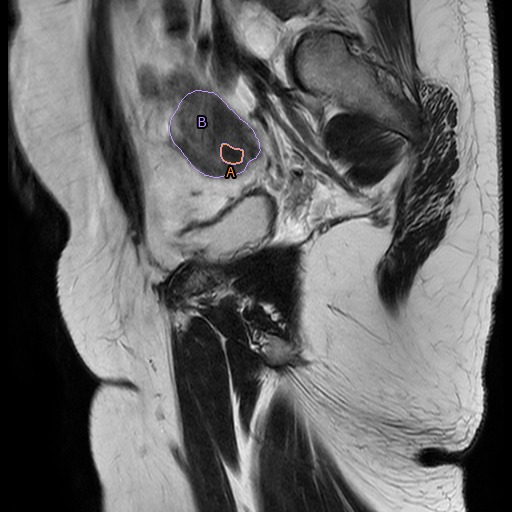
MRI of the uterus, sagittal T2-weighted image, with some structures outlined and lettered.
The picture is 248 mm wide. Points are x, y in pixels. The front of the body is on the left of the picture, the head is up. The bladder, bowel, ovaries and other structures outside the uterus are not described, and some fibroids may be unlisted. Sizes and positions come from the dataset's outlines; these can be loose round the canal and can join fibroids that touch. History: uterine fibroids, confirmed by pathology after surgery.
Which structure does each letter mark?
A: fibroid
B: myometrium
The plane lies through the lateral part of the uterus, away from the endometrium. A 1.3 x 1.0 cm intramural fibroid is seen at (230, 155). It is hypointense to the myometrium on T2.